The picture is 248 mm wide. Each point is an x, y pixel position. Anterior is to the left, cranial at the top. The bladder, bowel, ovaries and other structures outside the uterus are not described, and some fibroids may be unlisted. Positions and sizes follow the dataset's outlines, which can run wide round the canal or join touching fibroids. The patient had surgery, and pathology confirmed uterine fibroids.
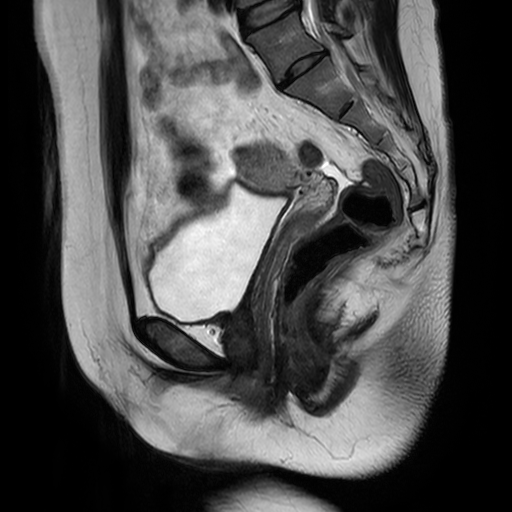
MRI of the uterus, T2-weighted sagittal image.
The plane lies through the lateral part of the uterus, away from the endometrium.
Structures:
- Myometrium: (265, 165)